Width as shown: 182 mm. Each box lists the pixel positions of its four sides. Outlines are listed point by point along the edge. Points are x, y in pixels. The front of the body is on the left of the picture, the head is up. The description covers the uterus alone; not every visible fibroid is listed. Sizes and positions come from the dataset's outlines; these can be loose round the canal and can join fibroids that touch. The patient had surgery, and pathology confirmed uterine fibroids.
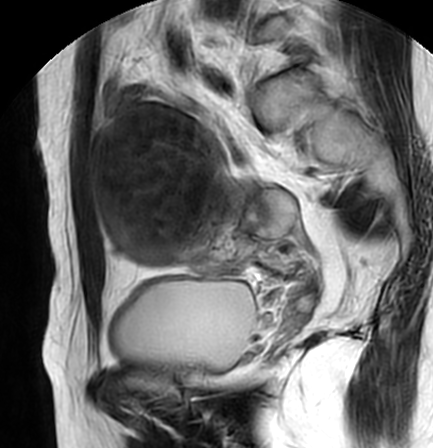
MRI of the uterus, sagittal T2 slice, magnified view.
Level: through the lateral part of the uterus. There is a 59 x 50 mm intramural/subserosal leiomyoma. It is hypointense to the myometrium on T2.